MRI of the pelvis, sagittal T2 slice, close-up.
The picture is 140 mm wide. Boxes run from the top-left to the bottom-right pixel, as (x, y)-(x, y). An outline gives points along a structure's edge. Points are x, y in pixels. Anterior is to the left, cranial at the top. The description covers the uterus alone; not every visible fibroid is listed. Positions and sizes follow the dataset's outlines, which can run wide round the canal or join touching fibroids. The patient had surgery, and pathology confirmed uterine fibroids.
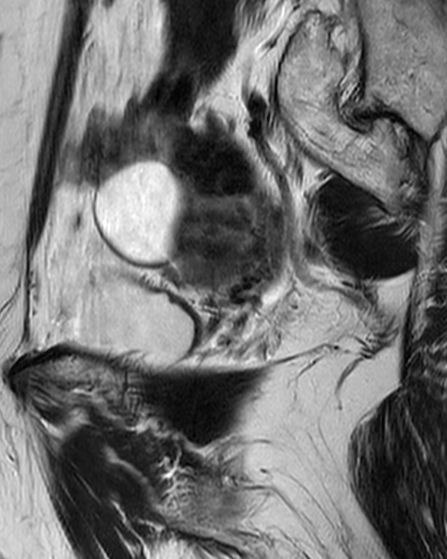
This image runs through the lateral part of the uterus, away from the endometrium. A 32 x 26 mm leiomyoma is seen. It is T2 hypointense to the myometrium.
The uterus is seen at box (167, 108)-(284, 301).
The leiomyoma lies at box (170, 108)-(258, 198).